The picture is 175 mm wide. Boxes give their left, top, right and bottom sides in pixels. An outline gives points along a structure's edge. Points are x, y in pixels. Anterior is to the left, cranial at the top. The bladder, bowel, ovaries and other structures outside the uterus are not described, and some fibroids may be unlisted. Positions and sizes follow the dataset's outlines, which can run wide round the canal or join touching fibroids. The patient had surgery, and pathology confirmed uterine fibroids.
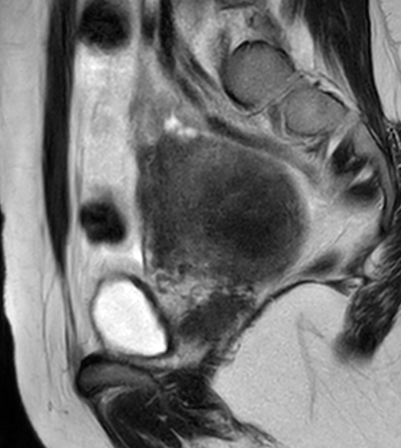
Pelvic MRI, sagittal T2 slice, close-up.
Level: through the lateral part of the uterus, away from the endometrium. A 3.8 x 3.0 cm myoma is seen. It is larger on neighboring slices. On T2 it is hypointense relative to the myometrium.